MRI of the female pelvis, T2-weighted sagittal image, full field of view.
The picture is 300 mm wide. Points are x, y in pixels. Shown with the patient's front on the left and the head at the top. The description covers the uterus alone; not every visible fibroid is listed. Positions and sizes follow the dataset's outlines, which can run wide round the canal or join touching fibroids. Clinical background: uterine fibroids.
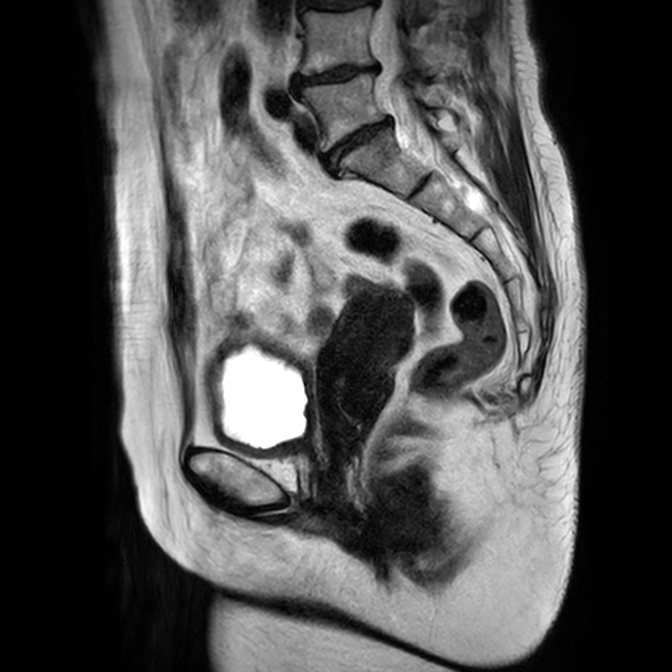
The slice passes through the endocervical canal, with the endometrium out of plane. An intramural/subserosal fibroid measures 12 x 8 mm. It lies mostly within the myometrium and has a subserosal part. It is hypointense to the myometrium on T2.
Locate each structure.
Myometrium: (375, 329).
Endocervical canal: (358, 423).
The fibroid is seen at (325, 355).